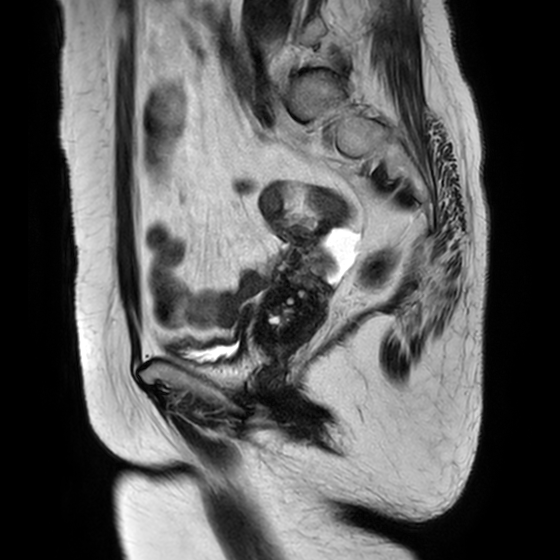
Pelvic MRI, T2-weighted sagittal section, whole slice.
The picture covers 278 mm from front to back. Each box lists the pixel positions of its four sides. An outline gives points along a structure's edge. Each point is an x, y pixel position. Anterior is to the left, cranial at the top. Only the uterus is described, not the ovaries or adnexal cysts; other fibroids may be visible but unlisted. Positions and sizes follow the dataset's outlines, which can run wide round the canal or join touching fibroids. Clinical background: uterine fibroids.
The slice passes through the cervix. At least three nabothian cysts are seen, the largest 6 mm.
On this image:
- Cervix: box left=254, top=283, right=326, bottom=348
- Endocervical canal: outline (281, 303) (284, 305) (286, 309) (291, 309) (292, 312) (288, 314) (290, 320) (281, 326) (279, 337) (276, 335) (276, 330) (277, 326) (281, 321) (282, 313)
- Nabothian cyst 1: box left=269, top=314, right=278, bottom=324
- Nabothian cyst 2: box left=287, top=298, right=292, bottom=304
- Nabothian cyst 3: box left=299, top=290, right=303, bottom=297